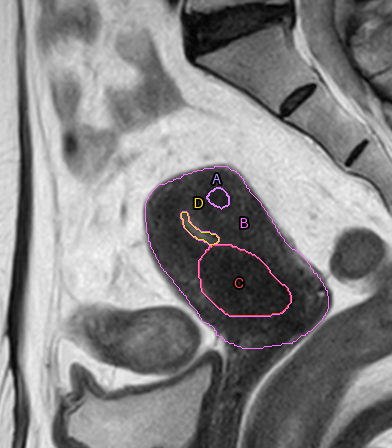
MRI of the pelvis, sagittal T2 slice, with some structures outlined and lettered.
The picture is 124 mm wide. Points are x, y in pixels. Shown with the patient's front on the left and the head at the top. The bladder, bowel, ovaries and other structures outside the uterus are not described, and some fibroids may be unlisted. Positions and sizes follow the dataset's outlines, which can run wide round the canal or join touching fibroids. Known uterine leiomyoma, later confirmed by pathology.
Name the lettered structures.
A: myoma 2
B: myometrium
C: myoma 1
D: endometrial canal
Level: through the body of the uterus and its endometrium. Two myomas are recorded on this image. Myoma 1 at (239, 283): 3.2 x 2.1 cm, submucosal, in the posterior body just above the isthmus, T2 hypointense to the myometrium. Myoma 2 at (219, 198): 7 x 6 mm, in the posterior fundus.